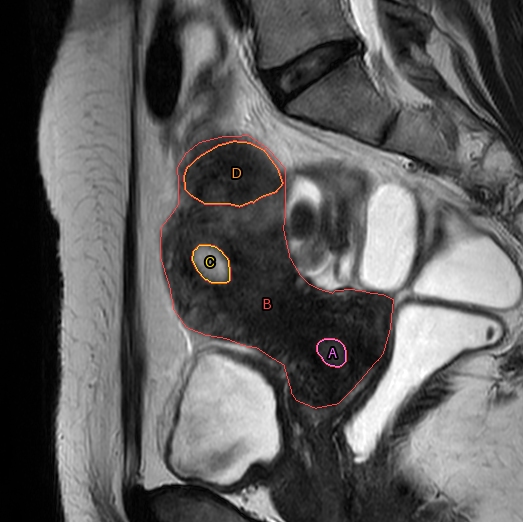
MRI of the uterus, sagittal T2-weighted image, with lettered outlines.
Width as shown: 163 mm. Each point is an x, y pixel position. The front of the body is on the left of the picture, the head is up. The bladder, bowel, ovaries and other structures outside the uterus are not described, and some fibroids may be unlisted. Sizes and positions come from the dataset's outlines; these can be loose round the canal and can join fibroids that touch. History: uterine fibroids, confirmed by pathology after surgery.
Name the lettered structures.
A: endocervical canal
B: myometrium and cervical stroma
C: endometrial canal
D: fibroid
The plane lies along the endocervical canal and up the endometrial canal. Anteverted uterus. In this plane the uterus measures 93 x 63 mm, fibroids included. A 31 x 21 mm intramural/subserosal fibroid is seen in the posterior fundus.